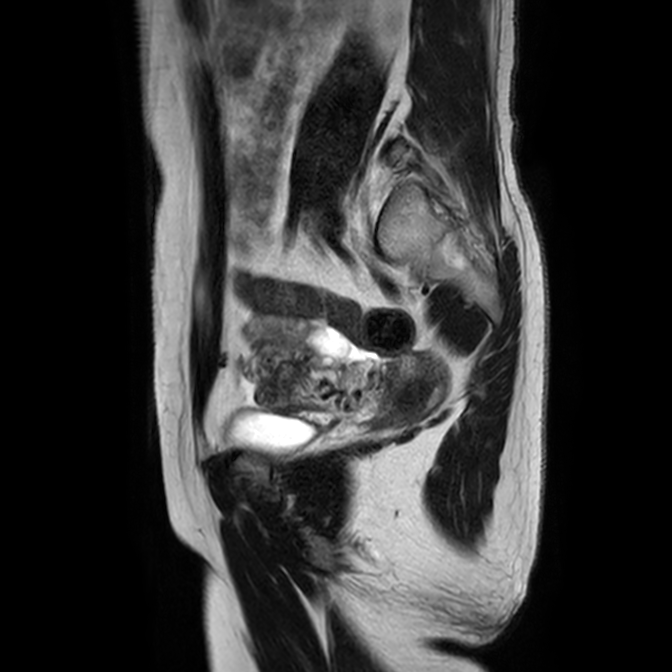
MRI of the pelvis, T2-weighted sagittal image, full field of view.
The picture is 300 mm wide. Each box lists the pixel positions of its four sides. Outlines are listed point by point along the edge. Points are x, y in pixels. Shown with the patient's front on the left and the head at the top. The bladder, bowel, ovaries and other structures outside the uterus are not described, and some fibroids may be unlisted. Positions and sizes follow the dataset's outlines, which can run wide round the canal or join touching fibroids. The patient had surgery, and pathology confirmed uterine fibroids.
Level: through the lateral part of the uterus, away from the endometrium.
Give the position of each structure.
The uterus occupies outline (256, 312) (306, 317) (368, 354) (433, 356) (439, 361) (439, 375) (422, 412) (377, 432) (326, 433) (262, 407) (255, 399) (254, 381) (238, 369) (242, 318).